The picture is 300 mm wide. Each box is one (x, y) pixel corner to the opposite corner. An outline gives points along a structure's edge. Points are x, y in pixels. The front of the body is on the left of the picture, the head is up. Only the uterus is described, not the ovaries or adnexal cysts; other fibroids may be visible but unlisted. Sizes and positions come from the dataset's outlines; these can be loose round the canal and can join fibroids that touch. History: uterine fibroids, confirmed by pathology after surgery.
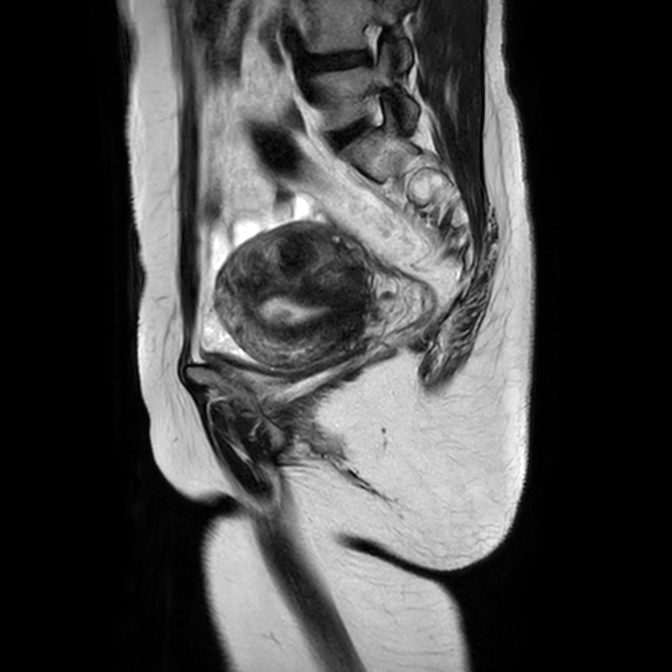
MRI of the female pelvis, sagittal T2-weighted image, whole slice.
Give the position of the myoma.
Box (282, 238) to (320, 274).
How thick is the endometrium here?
The endometrium is about 8 mm thick on this image.
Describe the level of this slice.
This image runs through the endometrial canal.
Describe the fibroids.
An intramural myoma in the posterior uterine body at (299, 255) measures 18 x 16 mm. It lies 12 mm from the endometrium. On T2 it is hypointense relative to the myometrium.
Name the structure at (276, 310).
Endometrial canal.